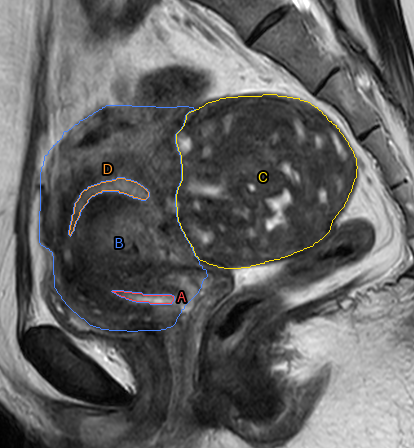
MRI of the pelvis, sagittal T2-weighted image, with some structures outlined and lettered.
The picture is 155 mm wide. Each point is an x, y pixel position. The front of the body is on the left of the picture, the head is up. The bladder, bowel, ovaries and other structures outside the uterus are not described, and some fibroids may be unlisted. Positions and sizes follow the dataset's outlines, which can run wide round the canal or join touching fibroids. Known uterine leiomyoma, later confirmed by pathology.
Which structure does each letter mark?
A: endocervical canal
B: myometrium and cervical stroma
C: myoma
D: endometrium
The slice passes along the endocervical canal and up the endometrial canal. There is a 72 x 69 mm subserosal myoma. It has heterogeneous T2 signal. The endometrium is about 5 mm thick on this image.